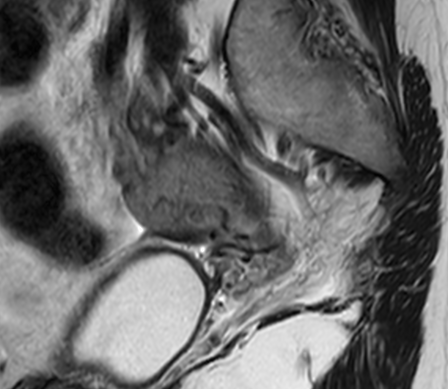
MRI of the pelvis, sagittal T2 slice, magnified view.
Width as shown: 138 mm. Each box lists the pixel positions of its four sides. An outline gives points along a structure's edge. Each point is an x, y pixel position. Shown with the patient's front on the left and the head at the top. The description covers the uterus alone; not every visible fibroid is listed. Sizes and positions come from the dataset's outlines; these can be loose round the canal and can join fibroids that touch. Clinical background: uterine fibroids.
The slice passes through the lateral part of the uterus, away from the endometrium.
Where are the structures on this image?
The whole uterus occupies box left=113, top=141, right=265, bottom=243.